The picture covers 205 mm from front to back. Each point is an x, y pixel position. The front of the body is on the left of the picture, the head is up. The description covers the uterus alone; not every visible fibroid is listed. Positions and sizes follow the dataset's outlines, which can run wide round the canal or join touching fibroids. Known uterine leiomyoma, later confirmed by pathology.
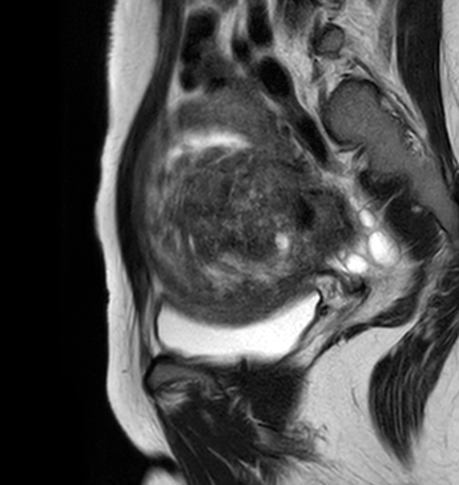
Pelvic MRI, sagittal T2 slice, magnified view.
Level: through the lateral part of the uterus, away from the endometrium. There is an 8.0 x 6.8 cm fibroid. It has heterogeneous T2 signal.